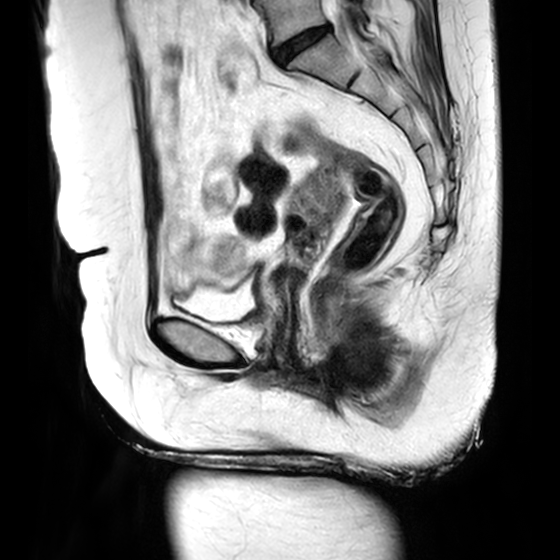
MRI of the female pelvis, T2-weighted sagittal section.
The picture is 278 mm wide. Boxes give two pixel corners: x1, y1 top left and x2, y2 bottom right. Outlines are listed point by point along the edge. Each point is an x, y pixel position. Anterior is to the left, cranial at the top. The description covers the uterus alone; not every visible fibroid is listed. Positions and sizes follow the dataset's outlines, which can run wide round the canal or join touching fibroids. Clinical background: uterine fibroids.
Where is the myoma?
Box x1=284 y1=214 x2=306 y2=235.
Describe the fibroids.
There is a 12 x 11 mm intramural myoma at (294, 223). It is hypointense to the myometrium on T2.
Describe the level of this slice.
The plane lies through the lateral part of the uterus, away from the endometrium.